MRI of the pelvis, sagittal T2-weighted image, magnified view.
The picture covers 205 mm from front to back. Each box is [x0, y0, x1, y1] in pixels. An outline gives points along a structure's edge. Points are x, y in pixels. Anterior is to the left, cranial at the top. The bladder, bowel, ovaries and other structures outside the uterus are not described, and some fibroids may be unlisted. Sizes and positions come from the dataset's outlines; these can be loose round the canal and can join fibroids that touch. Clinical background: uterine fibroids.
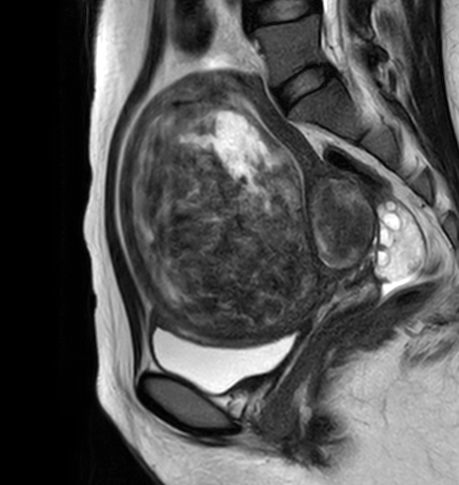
The slice passes through the endometrial canal. At least two leiomyomas are seen. Leiomyoma 1 at (217, 203): 107 x 85 mm, transmural (submucosal/subserosal), in the anterior uterine body, heterogeneous T2 signal. Leiomyoma 2 at (343, 221): 40 x 29 mm, low in the posterior body, near the isthmus, heterogeneous T2 signal.